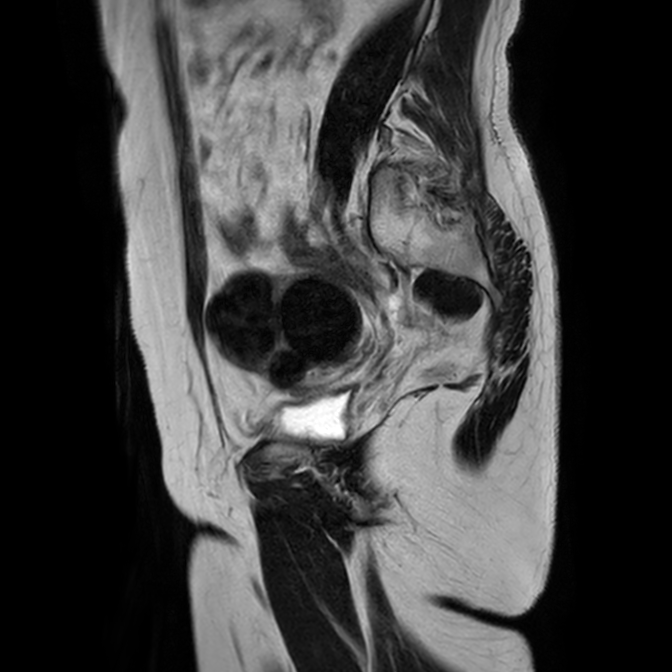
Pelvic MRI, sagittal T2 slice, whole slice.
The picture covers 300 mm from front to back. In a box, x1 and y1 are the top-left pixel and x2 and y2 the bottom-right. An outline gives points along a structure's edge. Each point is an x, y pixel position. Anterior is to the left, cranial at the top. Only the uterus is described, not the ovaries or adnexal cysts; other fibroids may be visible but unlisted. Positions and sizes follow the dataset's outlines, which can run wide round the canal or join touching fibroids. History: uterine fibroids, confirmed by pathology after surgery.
The slice passes through the lateral part of the uterus. Two leiomyomas are recorded on this image. Leiomyoma 1: 5.4 x 4.1 cm, intramural/subserosal. Leiomyoma 2: 4.4 x 3.3 cm, intramural/subserosal. Both are hypointense to the myometrium on T2.
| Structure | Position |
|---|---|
| uterus | outline 253,269 277,276 321,273 348,287 363,304 374,330 364,355 328,382 290,388 222,357 207,334 206,304 235,273 |
| leiomyoma 1 | outline 314,276 351,293 361,314 359,341 343,363 317,363 305,370 300,383 282,388 270,380 270,364 278,351 291,348 281,317 284,295 |
| leiomyoma 2 | outline 240,275 267,276 273,290 276,339 258,371 236,363 206,323 208,303 |